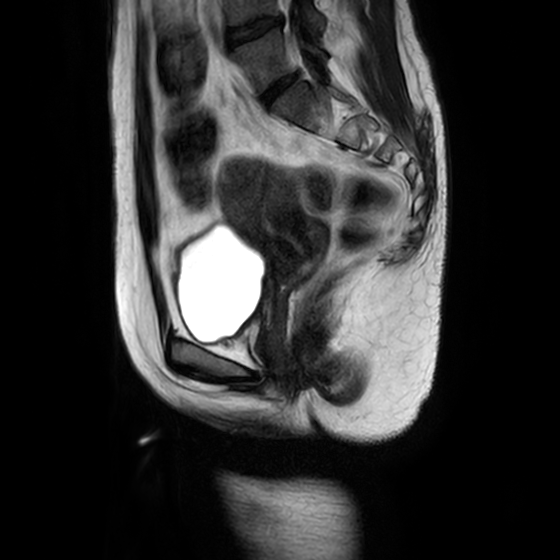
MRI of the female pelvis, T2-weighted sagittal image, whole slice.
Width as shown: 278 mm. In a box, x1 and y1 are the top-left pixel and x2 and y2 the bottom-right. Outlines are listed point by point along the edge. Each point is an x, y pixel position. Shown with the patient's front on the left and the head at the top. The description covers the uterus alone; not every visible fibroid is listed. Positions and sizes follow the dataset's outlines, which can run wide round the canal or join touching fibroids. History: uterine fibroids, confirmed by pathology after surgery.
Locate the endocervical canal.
Outline 263,218 269,221 270,224 278,231 286,231 291,234 302,246 304,251 303,254 299,253 292,243 284,236 269,233 263,226.
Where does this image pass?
The plane lies through the cervix and its canal but beside the endometrium.